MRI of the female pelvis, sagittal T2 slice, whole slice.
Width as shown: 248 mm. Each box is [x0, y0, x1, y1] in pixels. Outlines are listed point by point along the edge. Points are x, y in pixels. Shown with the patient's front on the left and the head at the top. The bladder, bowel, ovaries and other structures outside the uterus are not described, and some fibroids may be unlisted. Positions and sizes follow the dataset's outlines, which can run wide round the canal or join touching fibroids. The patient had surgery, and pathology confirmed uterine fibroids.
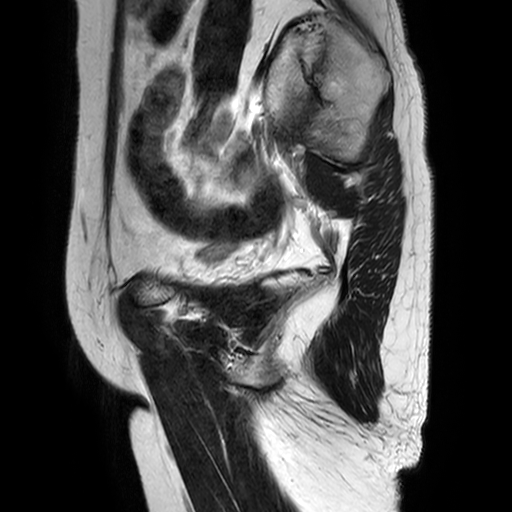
The slice passes through the lateral part of the uterus.
The uterus occupies outline 221,237 238,238 240,245 220,262 208,263 196,257 196,253 200,249 211,245.